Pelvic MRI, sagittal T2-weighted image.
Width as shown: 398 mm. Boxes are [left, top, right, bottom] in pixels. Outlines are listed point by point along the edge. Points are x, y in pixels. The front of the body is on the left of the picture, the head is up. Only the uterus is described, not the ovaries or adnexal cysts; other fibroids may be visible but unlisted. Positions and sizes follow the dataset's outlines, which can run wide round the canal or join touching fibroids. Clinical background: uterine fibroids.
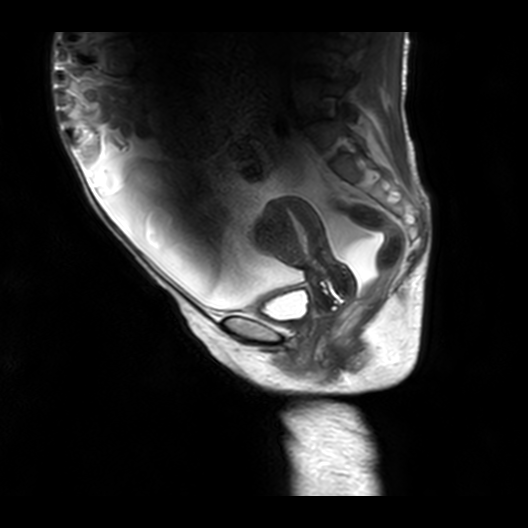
Level: along the endocervical canal and up the endometrial canal. There is a 33 x 30 mm intramural/subserosal fibroid high in the anterior body, near the fundus. It lies mostly within the myometrium and has a subserosal part. The endometrium is about 6 mm thick on this image. There are nabothian cysts, up to 11 mm.